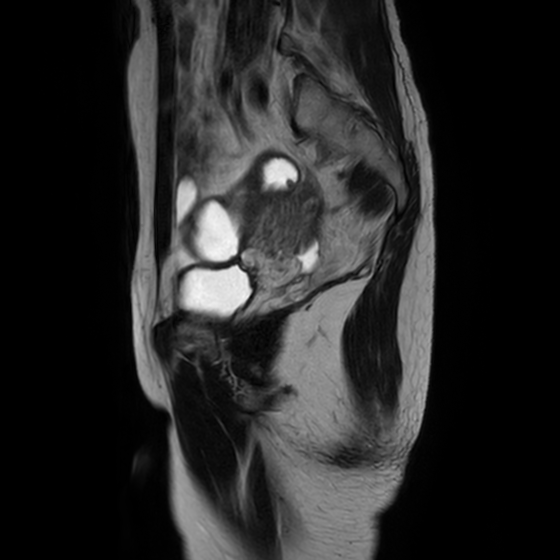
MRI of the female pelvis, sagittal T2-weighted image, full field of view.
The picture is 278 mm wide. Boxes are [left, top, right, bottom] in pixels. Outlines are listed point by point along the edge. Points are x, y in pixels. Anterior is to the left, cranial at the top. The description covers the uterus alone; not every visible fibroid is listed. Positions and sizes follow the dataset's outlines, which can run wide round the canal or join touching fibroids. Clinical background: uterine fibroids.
This image runs through the lateral part of the uterus.
The uterus with any fibroids is seen at outline 278,191 313,195 318,199 317,214 322,224 320,235 304,253 286,259 268,259 259,248 244,243 241,226 244,211 251,202 266,193.